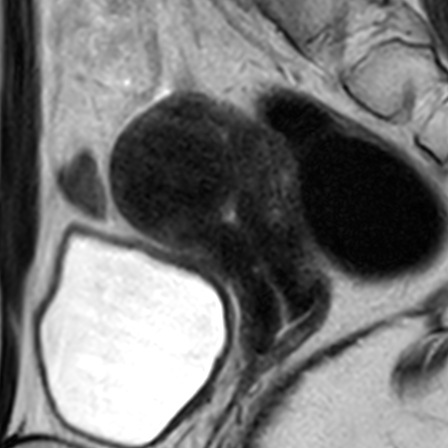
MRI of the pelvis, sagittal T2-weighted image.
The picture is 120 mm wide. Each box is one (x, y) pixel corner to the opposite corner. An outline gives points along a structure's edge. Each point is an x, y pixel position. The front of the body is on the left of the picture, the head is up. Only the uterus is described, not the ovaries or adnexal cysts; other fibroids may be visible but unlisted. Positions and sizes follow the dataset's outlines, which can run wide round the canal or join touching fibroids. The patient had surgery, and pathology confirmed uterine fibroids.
The plane lies through the endocervical canal and the edge of the endometrial canal. There is a 31 x 30 mm intramural fibroid in the anterior uterine body.
The uterus occupies outline 177,92 210,95 260,124 284,215 314,267 310,307 264,352 240,342 237,299 219,269 140,232 114,199 119,137.
The endocervical canal occupies outline 260,260 265,267 267,277 280,289 287,300 289,307 289,322 287,325 282,324 279,299 265,277 265,270.
The endometrial canal (part 1) lies at box (220, 190) to (241, 227).
The endometrial canal (part 2) lies at outline 212,120 225,130 227,134 227,144 225,144 212,129 210,129.
The fibroid lies at outline 167,119 207,127 232,154 234,184 220,210 207,220 157,224 125,199 124,167 134,144.